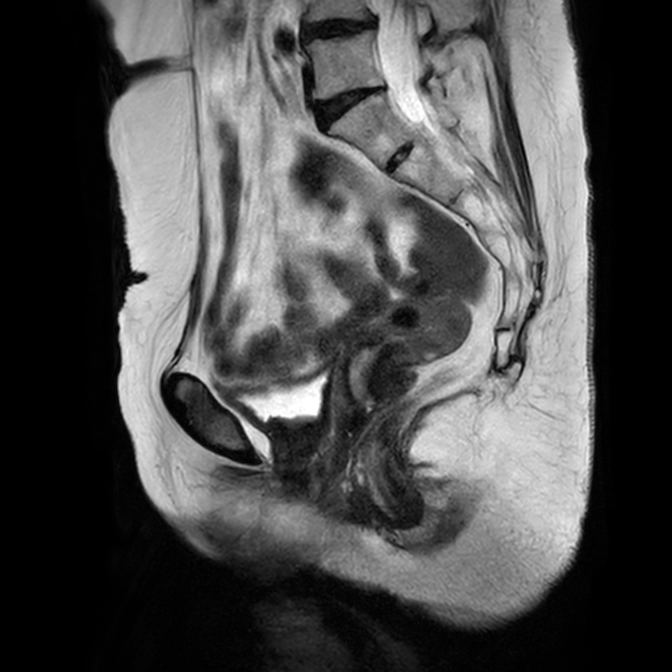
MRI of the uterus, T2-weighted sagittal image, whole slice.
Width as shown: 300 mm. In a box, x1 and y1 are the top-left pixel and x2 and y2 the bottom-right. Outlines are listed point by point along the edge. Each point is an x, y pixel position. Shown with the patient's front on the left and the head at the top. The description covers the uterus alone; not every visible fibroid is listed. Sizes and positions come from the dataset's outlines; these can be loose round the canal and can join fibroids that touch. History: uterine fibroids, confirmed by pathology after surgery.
Findings: Level: through the endometrial and endocervical canals. The uterus lies retroverted. A 1.4 x 1.0 cm leiomyoma is seen in the anterior body just below the fundus. It is T2 hypointense to the myometrium.
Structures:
- Uterus: outline 436,296 466,302 471,327 461,344 419,362 412,389 368,414 359,429 346,427 332,394 341,346 389,300
- Endometrial and endocervical canal: outline 393,335 404,335 404,338 396,338 384,343 381,346 379,356 365,374 369,396 379,406 365,415 360,399 351,389 350,369 352,355 364,347 374,345 380,341 382,342
- Endometrium: box x1=425 y1=326 x2=431 y2=331
- Leiomyoma: outline 395,308 417,311 417,324 402,326 389,320
Impression: Uterine leiomyoma, 1.4 x 1.0 cm in this plane.